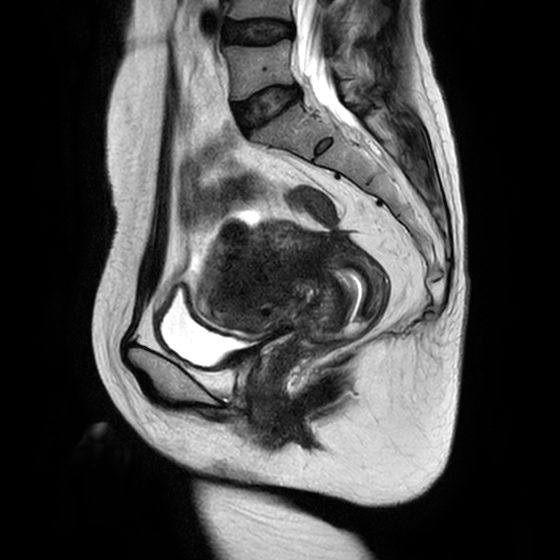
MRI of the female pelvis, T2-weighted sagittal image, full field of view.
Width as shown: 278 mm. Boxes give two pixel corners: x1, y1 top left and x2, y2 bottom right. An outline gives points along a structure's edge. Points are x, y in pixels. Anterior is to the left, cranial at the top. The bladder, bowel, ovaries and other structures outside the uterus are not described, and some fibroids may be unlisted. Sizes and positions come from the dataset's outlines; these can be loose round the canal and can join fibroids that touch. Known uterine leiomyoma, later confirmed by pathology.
Level: through the cervix and its canal but beside the endometrium. An intramural leiomyoma measures 1.1 x 0.9 cm. On T2 it is hypointense relative to the myometrium.
[{"name": "uterus", "at": "box x1=195 y1=218 x2=388 y2=341"}, {"name": "endocervical canal", "at": "outline 328,268 352,268 362,276 365,283 366,294 361,305 360,320 349,327 343,327 343,323 348,315 348,310 351,305 351,295 345,286"}, {"name": "leiomyoma", "at": "box x1=221 y1=223 x2=242 y2=240"}]